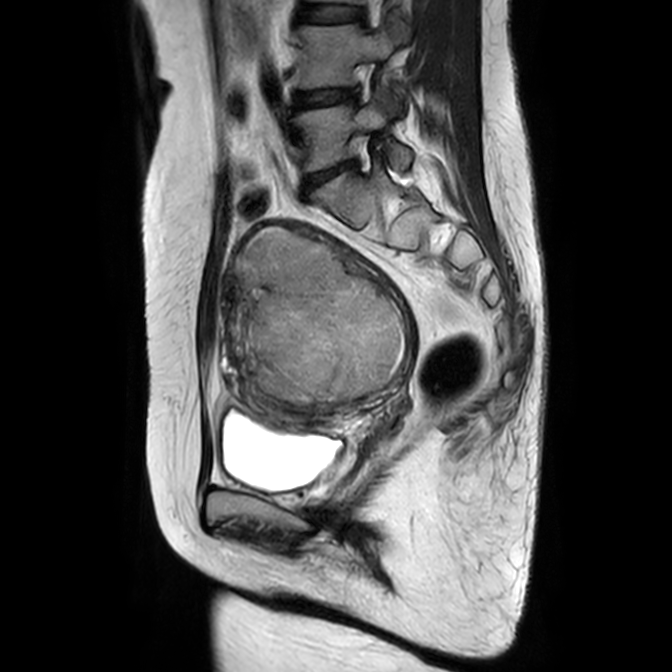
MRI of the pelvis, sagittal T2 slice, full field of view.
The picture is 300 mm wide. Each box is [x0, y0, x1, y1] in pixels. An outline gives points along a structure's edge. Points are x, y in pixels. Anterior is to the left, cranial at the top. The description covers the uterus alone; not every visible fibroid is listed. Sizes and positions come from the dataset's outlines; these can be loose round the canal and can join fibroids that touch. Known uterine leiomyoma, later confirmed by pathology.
Findings: This image runs through the lateral part of the uterus. A 90 x 73 mm fibroid is seen. It has intermediate T2 signal.
Impression: Uterine fibroid, 90 x 73 mm in this plane.